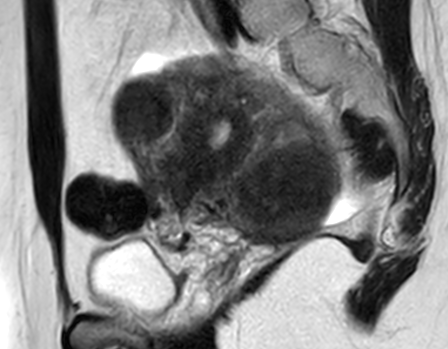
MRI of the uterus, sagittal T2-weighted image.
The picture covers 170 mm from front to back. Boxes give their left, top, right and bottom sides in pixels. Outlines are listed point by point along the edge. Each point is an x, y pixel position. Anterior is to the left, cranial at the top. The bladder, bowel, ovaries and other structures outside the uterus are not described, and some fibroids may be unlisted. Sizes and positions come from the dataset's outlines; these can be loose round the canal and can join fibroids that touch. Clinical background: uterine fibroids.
Level: through the endometrial canal. At least two myomas are seen. Myoma 1: 3.9 x 3.0 cm, in the posterior body. Myoma 2: 2.5 x 2.3 cm, intramural/subserosal, in the anterior body. Both are hypointense to the myometrium on T2. This slice cuts myoma 1 off-center.
The uterus is seen at outline (207, 52) (236, 52) (269, 68) (328, 125) (340, 187) (313, 230) (287, 241) (252, 240) (237, 226) (219, 176) (188, 207) (149, 214) (141, 175) (116, 136) (115, 91) (145, 69).
The endometrium lies at box left=212, top=121, right=229, bottom=149.
Myoma 1 is seen at outline (299, 140) (317, 146) (333, 163) (331, 194) (308, 217) (274, 227) (253, 221) (240, 206) (236, 182) (273, 148).
Myoma 2 occupies outline (138, 81) (155, 85) (173, 98) (172, 123) (151, 138) (128, 140) (119, 132) (115, 109) (121, 93).